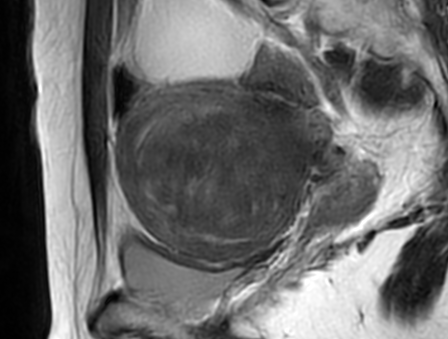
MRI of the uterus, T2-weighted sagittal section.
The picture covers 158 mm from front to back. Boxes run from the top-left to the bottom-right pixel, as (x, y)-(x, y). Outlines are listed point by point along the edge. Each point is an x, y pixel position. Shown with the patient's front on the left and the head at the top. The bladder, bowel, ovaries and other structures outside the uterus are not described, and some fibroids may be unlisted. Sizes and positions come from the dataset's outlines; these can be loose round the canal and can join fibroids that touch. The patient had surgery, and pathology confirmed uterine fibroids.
Findings: The slice passes through the lateral part of the uterus, away from the endometrium. A 56 x 49 mm myoma is seen. It is about isointense to the myometrium on T2.
Impression: Uterine myoma, 56 x 49 mm in this plane.